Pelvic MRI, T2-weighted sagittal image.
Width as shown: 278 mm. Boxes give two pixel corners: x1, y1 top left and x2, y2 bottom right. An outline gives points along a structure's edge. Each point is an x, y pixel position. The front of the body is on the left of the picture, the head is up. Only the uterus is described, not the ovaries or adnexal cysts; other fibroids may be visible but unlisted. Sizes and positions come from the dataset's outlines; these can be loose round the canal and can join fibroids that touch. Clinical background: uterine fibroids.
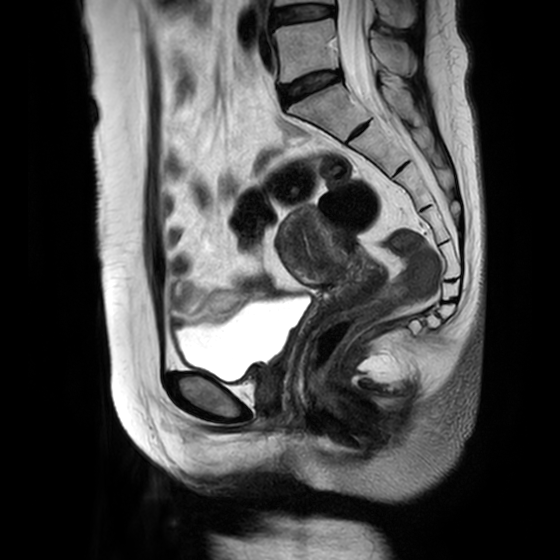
Level: through the edge of the endometrial canal. There is a 14 x 10 mm intramural/subserosal leiomyoma in the posterior isthmus. It lies mostly within the myometrium and has a subserosal part. It is T2 hypointense to the myometrium.
[{"name": "uterus (part 1)", "at": "box x1=277 y1=207 x2=359 y2=288"}, {"name": "uterus (part 2)", "at": "outline 378,267 382,267 386,271 386,279 365,297 362,299 356,299 353,296 353,293 370,279 373,272"}, {"name": "endometrium", "at": "outline 303,230 305,232 305,235 306,236 306,239 307,240 307,247 309,250 310,254 314,258 314,259 313,258 311,258 307,251 307,244 304,238"}, {"name": "leiomyoma", "at": "box x1=332 y1=230 x2=357 y2=253"}]